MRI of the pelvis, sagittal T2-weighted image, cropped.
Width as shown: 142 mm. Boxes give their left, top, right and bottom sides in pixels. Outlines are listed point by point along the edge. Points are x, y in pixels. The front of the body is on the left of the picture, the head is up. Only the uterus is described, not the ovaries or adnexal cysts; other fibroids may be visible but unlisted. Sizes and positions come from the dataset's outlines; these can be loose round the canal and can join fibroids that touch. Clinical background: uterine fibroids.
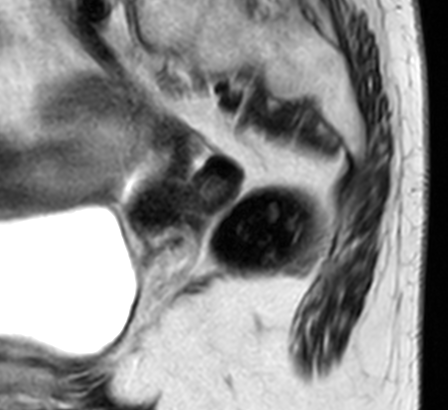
The slice passes through fibroid tissue at the edge of the uterus. A 21 x 15 mm fibroid is seen. This slice cuts it off-center. On T2 it is hypointense relative to the myometrium.
Positions:
- Fibroid: outline (151, 183) (182, 183) (190, 190) (183, 210) (169, 224) (146, 224) (129, 215) (133, 194)